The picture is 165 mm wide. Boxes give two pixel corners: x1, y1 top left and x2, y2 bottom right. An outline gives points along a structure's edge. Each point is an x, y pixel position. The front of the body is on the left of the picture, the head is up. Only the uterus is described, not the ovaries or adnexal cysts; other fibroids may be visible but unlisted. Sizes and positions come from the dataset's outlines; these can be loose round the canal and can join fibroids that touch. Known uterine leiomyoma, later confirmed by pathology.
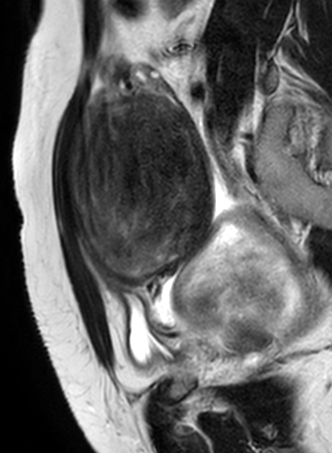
Pelvic MRI, T2-weighted sagittal image.
This image runs through the lateral part of the uterus. An intramural/subserosal fibroid measures 9.1 x 7.7 cm.
The uterus with any fibroids is seen at outline 141,83 175,95 187,110 206,148 215,203 211,223 188,259 163,278 133,287 106,275 85,240 75,213 70,149 79,123 102,86 131,88.
The fibroid occupies outline 143,96 165,98 181,115 209,179 214,210 205,234 193,248 145,274 126,276 102,260 79,219 70,149 85,115.